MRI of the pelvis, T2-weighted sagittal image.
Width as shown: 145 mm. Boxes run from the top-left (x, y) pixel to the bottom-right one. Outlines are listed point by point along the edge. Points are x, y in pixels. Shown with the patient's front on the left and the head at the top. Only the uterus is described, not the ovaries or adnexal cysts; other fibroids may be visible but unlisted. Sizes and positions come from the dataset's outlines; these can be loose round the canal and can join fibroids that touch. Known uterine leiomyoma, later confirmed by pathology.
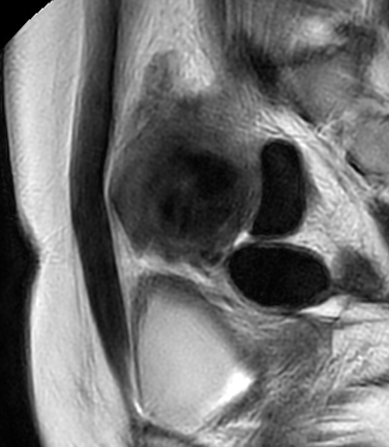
The slice passes through the lateral part of the uterus, away from the endometrium. There is a 38 x 35 mm intramural fibroid. It is T2 hypointense to the myometrium.
Positions:
- Uterus with any fibroids: outline 204,97 225,103 252,131 260,206 215,264 169,263 136,251 111,195 112,167 154,118
- Fibroid: outline 189,150 226,155 239,167 245,184 242,206 209,238 200,240 167,236 155,225 149,207 155,162